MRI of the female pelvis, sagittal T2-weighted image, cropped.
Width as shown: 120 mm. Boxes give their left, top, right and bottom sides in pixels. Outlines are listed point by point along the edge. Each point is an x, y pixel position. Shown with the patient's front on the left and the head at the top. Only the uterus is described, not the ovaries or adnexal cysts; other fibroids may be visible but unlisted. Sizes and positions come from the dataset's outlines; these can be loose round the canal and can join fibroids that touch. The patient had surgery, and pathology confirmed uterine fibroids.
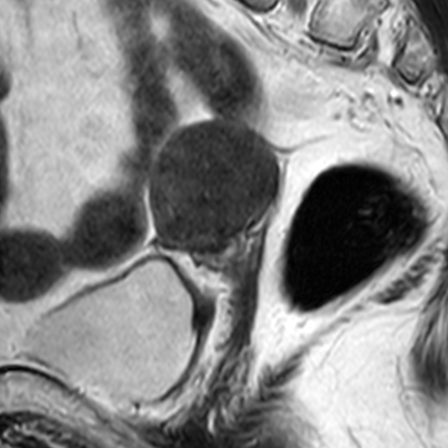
The plane lies through the lateral part of the uterus, away from the endometrium.
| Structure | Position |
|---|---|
| uterus with any fibroids | box left=150, top=119, right=277, bottom=248 |